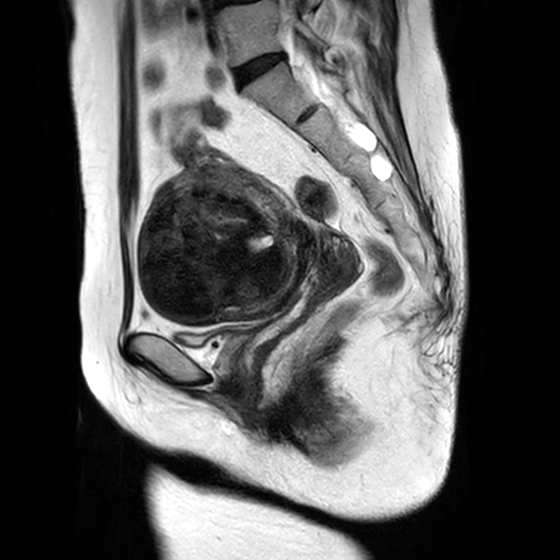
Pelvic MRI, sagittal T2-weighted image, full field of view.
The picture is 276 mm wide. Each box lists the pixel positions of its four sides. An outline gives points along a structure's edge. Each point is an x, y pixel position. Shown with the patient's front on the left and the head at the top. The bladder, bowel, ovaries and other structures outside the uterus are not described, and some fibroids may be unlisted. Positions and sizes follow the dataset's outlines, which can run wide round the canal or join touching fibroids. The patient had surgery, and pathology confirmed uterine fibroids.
The plane lies through the lateral part of the uterus, away from the endometrium. This slice shows at least two leiomyomas. Leiomyoma 1: 76 x 66 mm, intramural/subserosal, T2 hypointense to the myometrium. Leiomyoma 2: 12 x 6 mm, intramural/subserosal. Leiomyoma 1 bulges the serosal contour.
The whole uterus occupies outline (203, 161) (225, 161) (244, 168) (303, 221) (339, 234) (353, 251) (353, 272) (313, 294) (312, 271) (279, 311) (263, 318) (186, 326) (154, 312) (144, 300) (137, 277) (138, 236) (156, 188).
Leiomyoma 1 is seen at outline (186, 193) (229, 194) (249, 203) (272, 224) (285, 240) (291, 260) (288, 279) (278, 292) (264, 300) (229, 305) (215, 316) (198, 320) (176, 316) (152, 302) (142, 281) (144, 227) (153, 210).
Leiomyoma 2 lies at box left=154, top=180, right=173, bottom=198.